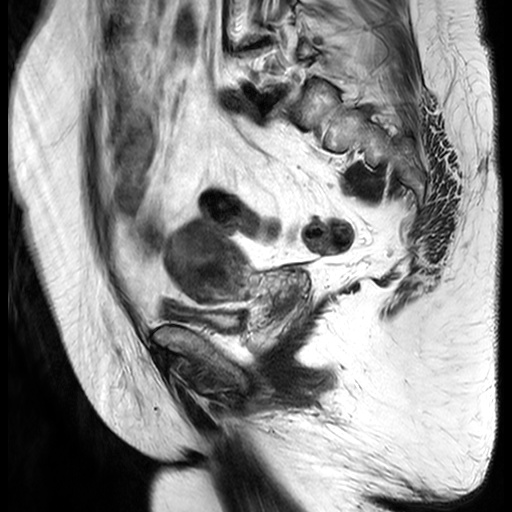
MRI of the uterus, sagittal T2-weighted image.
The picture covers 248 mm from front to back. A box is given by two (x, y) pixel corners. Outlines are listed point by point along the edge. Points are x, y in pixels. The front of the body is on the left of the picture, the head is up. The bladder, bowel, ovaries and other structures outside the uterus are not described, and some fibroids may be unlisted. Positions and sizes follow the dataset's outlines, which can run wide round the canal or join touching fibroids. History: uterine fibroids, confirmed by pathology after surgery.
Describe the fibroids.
There is a 17 x 11 mm intramural fibroid at (216, 275). On T2 it is hypointense relative to the myometrium.
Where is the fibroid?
Box (198, 262)-(228, 287).
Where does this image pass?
The slice passes through the lateral part of the uterus.